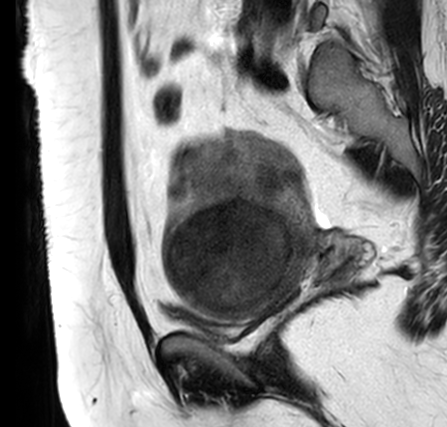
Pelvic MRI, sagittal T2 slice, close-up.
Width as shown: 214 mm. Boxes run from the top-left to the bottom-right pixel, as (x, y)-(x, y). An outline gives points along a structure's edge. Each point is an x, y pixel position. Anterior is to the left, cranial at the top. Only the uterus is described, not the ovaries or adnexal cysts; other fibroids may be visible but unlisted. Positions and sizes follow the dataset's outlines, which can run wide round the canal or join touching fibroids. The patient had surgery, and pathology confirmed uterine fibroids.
Level: through the lateral part of the uterus, away from the endometrium. This slice shows at least four fibroids. Fibroid 1: 61 x 53 mm, T2 hypointense to the myometrium. Fibroid 2: 27 x 12 mm, intramural/subserosal, T2 hypointense to the myometrium. Fibroid 3: 17 x 11 mm, intramural, T2 hypointense to the myometrium. Fibroid 4: 7 x 6 mm, intramural.
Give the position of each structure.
Uterus with any fibroids: outline (226, 128) (259, 134) (295, 156) (304, 169) (314, 225) (321, 231) (339, 228) (364, 245) (360, 261) (350, 268) (303, 278) (277, 304) (249, 317) (227, 319) (186, 304) (166, 280) (161, 257) (172, 152) (182, 142).
Fibroid 1 lies at outline (226, 200) (245, 200) (277, 214) (289, 243) (285, 270) (269, 294) (233, 311) (184, 293) (173, 282) (167, 259) (180, 224) (193, 212).
Fibroid 2 occupies outline (185, 147) (194, 147) (194, 152) (185, 164) (183, 184) (184, 196) (179, 199) (170, 198) (167, 192) (177, 177) (175, 170) (175, 157) (179, 150).
Fibroid 3 is seen at outline (259, 165) (269, 168) (275, 173) (281, 183) (281, 191) (271, 195) (265, 194) (261, 191) (257, 180).
Fibroid 4 occupies box (284, 172)-(297, 182).